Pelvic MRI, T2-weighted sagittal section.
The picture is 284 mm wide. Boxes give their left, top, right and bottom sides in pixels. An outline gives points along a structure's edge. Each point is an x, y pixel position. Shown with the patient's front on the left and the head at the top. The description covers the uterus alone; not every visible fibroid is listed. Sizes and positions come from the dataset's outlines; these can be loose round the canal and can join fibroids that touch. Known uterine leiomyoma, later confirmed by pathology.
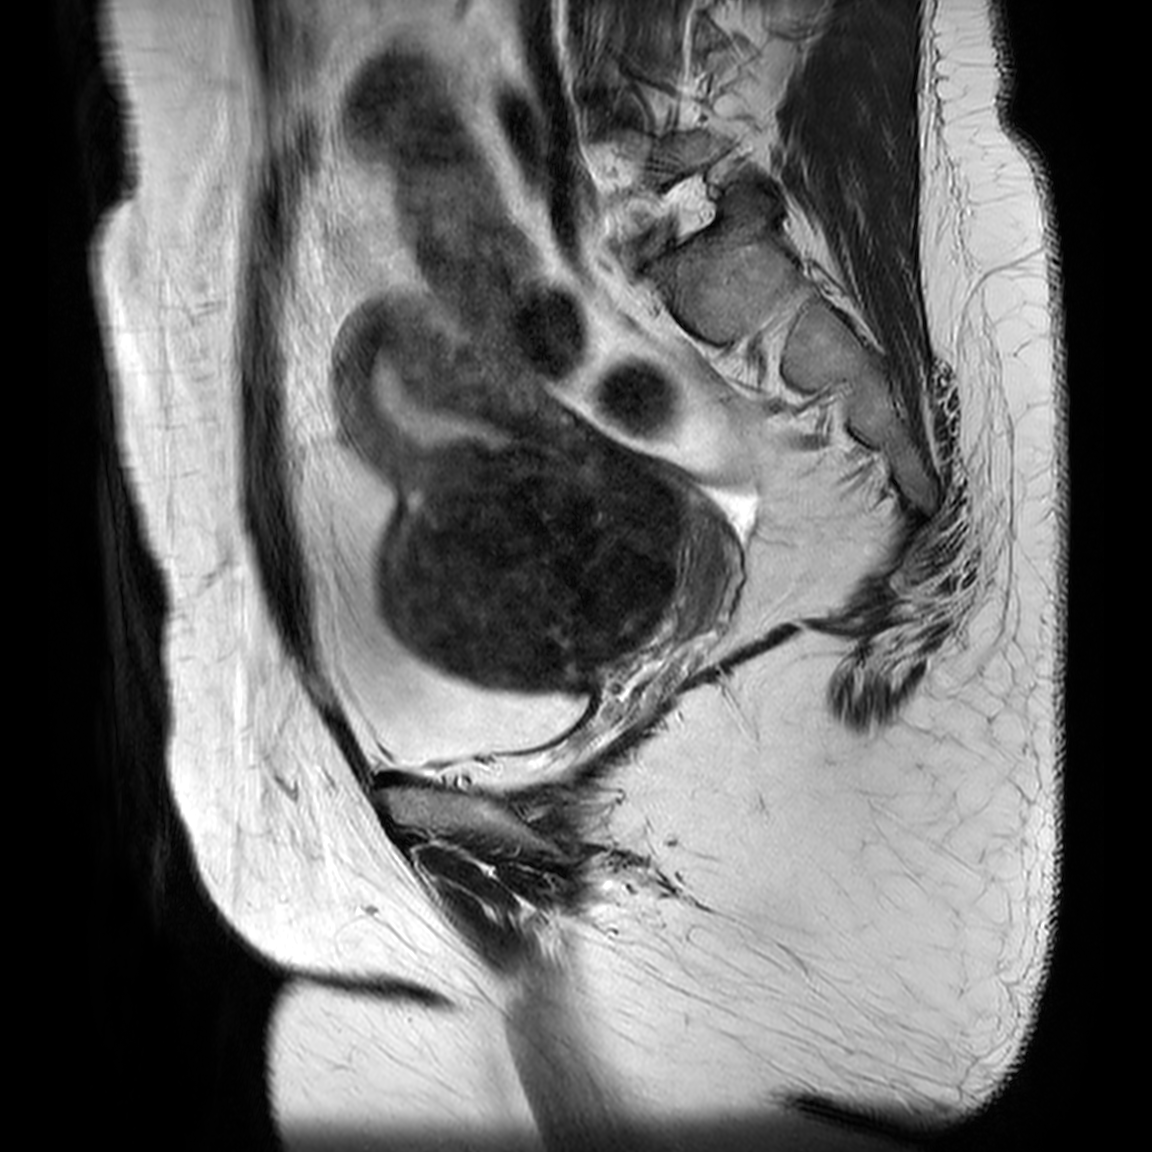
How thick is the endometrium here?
The endometrium is about 8 mm thick on this image.
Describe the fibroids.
At least two fibroids are seen. Fibroid 1 at (521, 574): 69 x 53 mm, in the anterior uterine body, T2 hypointense to the myometrium. Fibroid 2 at (462, 363): 21 x 14 mm, high in the posterior body, near the fundus, T2 isointense to the myometrium.
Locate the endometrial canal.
Outline (380, 346) (403, 391) (426, 410) (450, 418) (491, 424) (507, 437) (529, 439) (557, 453) (513, 441) (490, 451) (475, 437) (466, 435) (439, 444) (423, 446) (417, 443) (380, 413) (371, 396) (372, 369).
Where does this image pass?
Level: through the endometrial canal.